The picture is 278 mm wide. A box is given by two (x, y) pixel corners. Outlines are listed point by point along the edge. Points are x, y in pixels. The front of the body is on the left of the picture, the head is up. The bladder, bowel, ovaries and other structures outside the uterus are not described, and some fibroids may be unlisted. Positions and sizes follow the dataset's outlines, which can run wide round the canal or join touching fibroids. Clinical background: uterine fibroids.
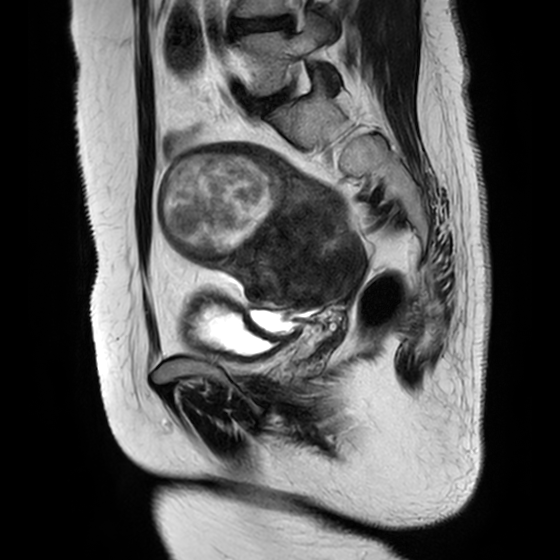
MRI of the pelvis, sagittal T2 slice, full field of view.
This image runs through the lateral part of the uterus, away from the endometrium. Three fibroids are recorded on this image. Fibroid 1: 62 x 53 mm, intramural/subserosal, heterogeneous T2 signal. Fibroid 2: 25 x 21 mm, T2 isointense to the myometrium. Fibroid 3: 13 x 10 mm, intramural/subserosal, T2 hypointense to the myometrium.
The uterus is seen at outline (231, 142) (260, 144) (296, 171) (332, 187) (342, 198) (363, 255) (362, 268) (344, 295) (310, 309) (250, 300) (228, 271) (191, 261) (167, 241) (158, 211) (158, 191) (166, 171) (187, 150).
Fibroid 1 lies at outline (210, 153) (261, 158) (280, 173) (283, 193) (270, 223) (257, 238) (230, 253) (201, 256) (171, 234) (164, 215) (164, 190) (178, 162).
Fibroid 2 lies at outline (302, 201) (325, 203) (330, 206) (335, 219) (335, 233) (331, 239) (316, 242) (301, 236) (293, 224) (291, 214) (294, 207).
Fibroid 3 occupies outline (254, 282) (267, 287) (267, 298) (261, 301) (248, 299) (245, 294) (245, 286).